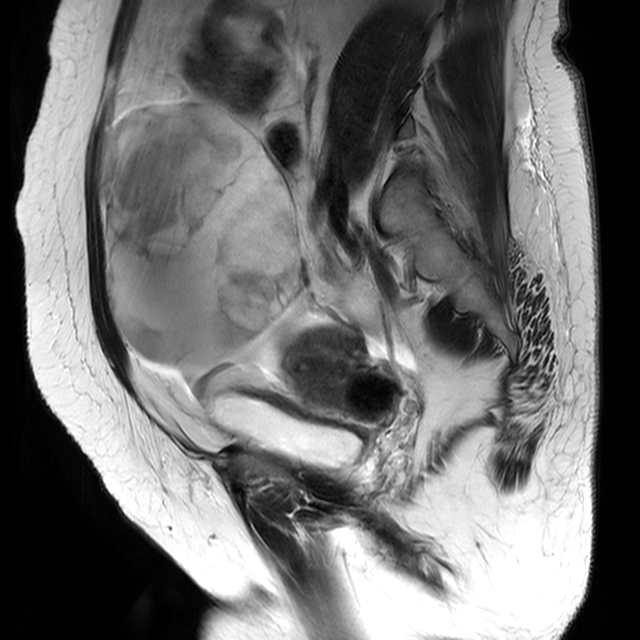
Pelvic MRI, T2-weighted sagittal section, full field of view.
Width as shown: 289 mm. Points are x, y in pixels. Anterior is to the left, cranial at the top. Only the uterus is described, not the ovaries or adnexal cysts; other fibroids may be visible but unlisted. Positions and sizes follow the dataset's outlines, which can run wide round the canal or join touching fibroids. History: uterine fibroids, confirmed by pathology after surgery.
Findings: The slice passes through the myometrium, at the margin of the endometrial canal. There is a 2.1 x 1.9 cm intramural myoma. It is T2 hypointense to the myometrium.
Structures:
- Myometrium: (337, 356)
- Endometrial canal: (305, 366)
- Myoma: (371, 397)
Impression: Intramural uterine myoma, 2.1 x 1.9 cm in this plane.